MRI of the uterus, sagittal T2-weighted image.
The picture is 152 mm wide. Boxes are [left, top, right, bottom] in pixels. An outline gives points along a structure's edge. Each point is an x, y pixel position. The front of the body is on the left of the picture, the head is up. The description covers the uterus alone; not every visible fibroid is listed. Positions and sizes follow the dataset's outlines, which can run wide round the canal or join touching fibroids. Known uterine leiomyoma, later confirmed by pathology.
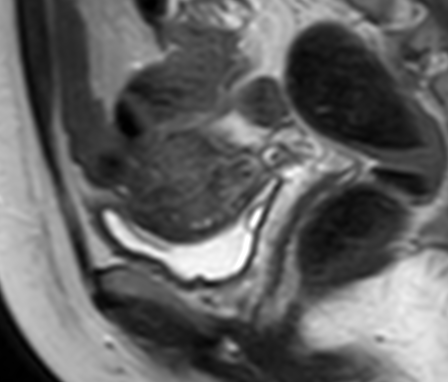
This image runs through the lateral part of the uterus.
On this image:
- Whole uterus: outline 183,132 194,132 227,156 252,158 256,165 256,185 247,203 221,230 201,241 145,232 130,221 121,198 127,158 158,136